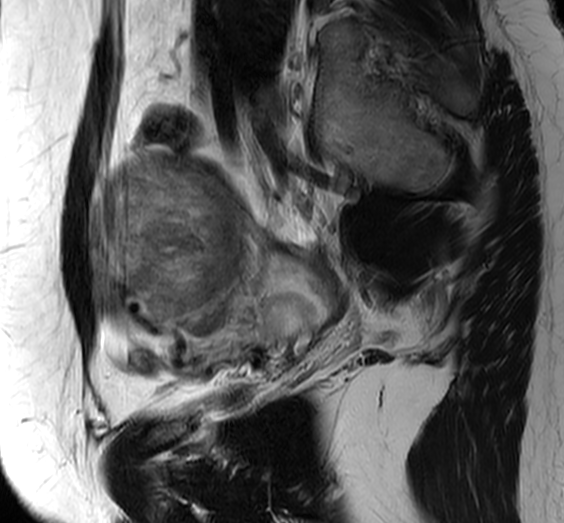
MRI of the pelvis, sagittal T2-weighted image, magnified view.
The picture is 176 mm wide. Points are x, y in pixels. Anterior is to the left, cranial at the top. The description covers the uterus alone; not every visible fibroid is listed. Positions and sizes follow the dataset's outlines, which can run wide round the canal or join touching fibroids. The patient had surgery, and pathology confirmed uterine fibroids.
This image runs through the lateral part of the uterus, away from the endometrium. There is a 4.2 x 3.8 cm fibroid.